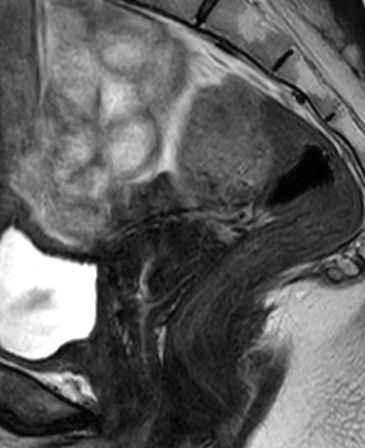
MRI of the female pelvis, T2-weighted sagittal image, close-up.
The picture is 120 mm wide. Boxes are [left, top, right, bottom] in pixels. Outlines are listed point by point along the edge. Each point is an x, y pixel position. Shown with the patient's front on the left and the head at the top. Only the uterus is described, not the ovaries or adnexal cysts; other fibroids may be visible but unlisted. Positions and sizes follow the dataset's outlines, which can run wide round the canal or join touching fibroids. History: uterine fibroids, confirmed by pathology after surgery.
The plane lies through the cervix and its canal but beside the endometrium.
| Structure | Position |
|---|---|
| uterus | outline 208,86 239,89 257,108 273,146 268,184 239,239 164,298 112,295 112,260 121,239 151,221 199,208 186,190 181,148 193,100 |
| endocervical canal | outline 156,249 162,249 162,252 146,280 148,296 142,298 136,292 137,279 145,264 146,254 |